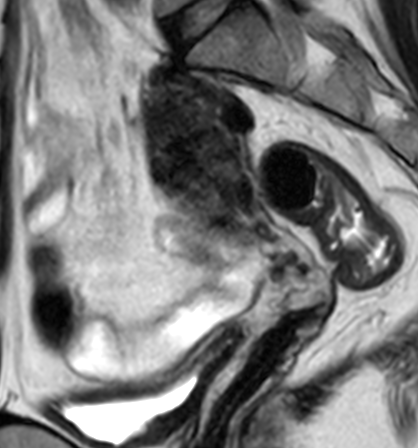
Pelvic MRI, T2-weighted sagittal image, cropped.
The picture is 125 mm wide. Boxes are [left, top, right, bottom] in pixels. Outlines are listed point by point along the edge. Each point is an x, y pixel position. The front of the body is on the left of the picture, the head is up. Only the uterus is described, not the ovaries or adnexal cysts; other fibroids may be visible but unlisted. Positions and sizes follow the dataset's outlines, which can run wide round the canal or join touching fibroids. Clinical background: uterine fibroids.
The slice passes through the lateral part of the uterus. An intramural/subserosal fibroid measures 10 x 10 mm. On T2 it is hypointense relative to the myometrium.
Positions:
- Uterus: outline 161,63 237,96 251,110 254,123 241,135 257,206 251,218 227,209 194,209 155,183 141,85 150,67
- Fibroid: box [217, 99, 249, 132]